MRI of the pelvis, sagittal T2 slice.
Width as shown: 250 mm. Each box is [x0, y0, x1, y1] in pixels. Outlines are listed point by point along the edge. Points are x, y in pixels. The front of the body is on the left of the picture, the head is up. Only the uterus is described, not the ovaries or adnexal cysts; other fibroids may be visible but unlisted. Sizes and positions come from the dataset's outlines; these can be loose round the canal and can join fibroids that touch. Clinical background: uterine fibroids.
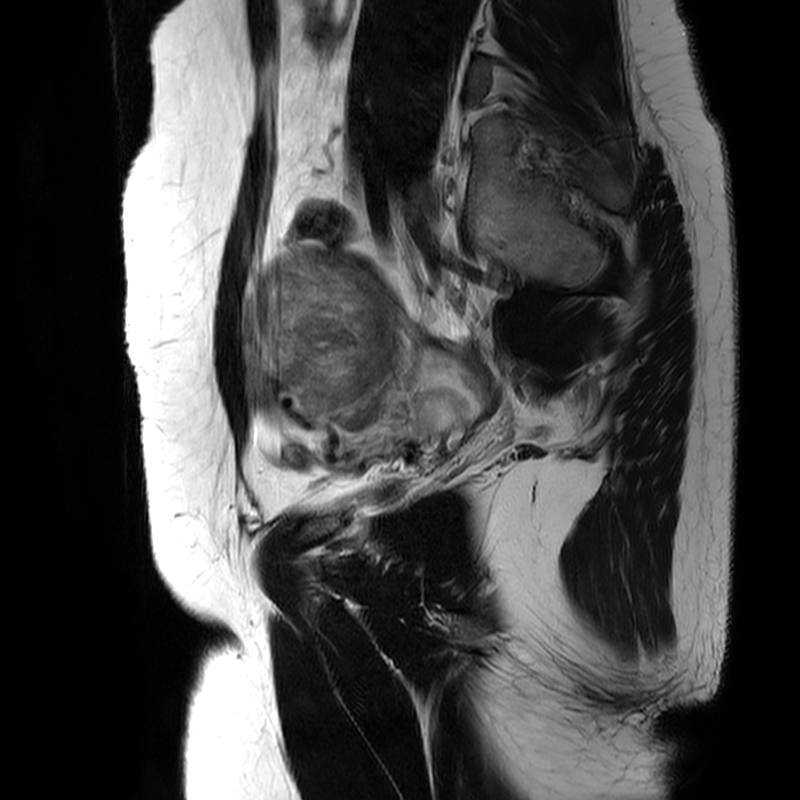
Level: through the lateral part of the uterus. A myoma measures 4.2 x 3.8 cm.
The uterus with any fibroids is seen at box [242, 244, 414, 433].
Myoma: box [263, 260, 377, 385].